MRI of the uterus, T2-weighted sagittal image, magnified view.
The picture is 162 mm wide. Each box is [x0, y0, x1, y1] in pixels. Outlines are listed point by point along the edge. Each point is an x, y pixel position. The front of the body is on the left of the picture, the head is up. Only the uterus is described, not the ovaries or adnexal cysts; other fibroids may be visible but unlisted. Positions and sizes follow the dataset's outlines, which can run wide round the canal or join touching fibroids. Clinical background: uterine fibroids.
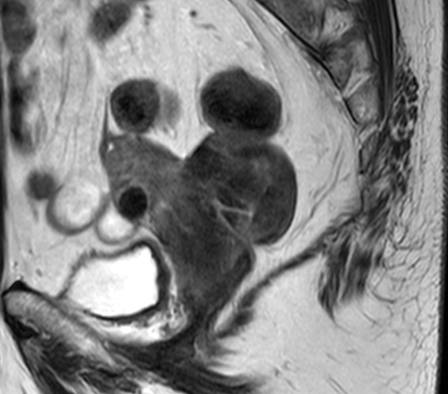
The slice passes through the canal at the isthmus. Two leiomyomas are recorded on this image. Leiomyoma 1: 46 x 35 mm. Leiomyoma 2: 13 x 11 mm, intramural/subserosal, T2 hypointense to the myometrium.
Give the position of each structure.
The uterus is seen at outline 209,135 281,149 294,173 294,211 282,234 250,247 250,261 222,297 199,309 179,293 165,245 115,206 103,155 114,138 130,137 157,141 183,159.
The canal at the isthmus occupies outline 162,202 169,205 174,210 182,223 185,226 190,226 191,230 190,231 185,230 181,226 179,222 173,217 171,211 161,205.
Leiomyoma 1 occupies outline 209,135 258,141 286,154 294,173 294,211 272,242 253,243 231,229 210,187 186,165 185,158.
Leiomyoma 2 lies at outline 131,186 139,186 146,197 146,209 137,218 126,218 118,210 120,195.